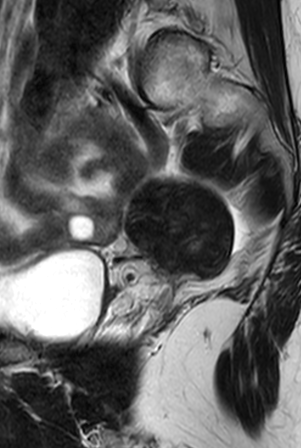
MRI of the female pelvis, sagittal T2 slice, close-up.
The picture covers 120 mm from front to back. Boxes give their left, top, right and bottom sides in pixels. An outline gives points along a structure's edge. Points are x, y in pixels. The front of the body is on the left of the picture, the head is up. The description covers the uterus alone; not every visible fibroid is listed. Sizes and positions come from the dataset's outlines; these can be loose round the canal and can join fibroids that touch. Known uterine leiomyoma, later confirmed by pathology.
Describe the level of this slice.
This image runs through a fibroid, away from the endometrium.
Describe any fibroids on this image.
A 4.5 x 4.1 cm fibroid is seen. It is T2 hypointense to the myometrium.
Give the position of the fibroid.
Box left=125, top=179, right=233, bottom=278.